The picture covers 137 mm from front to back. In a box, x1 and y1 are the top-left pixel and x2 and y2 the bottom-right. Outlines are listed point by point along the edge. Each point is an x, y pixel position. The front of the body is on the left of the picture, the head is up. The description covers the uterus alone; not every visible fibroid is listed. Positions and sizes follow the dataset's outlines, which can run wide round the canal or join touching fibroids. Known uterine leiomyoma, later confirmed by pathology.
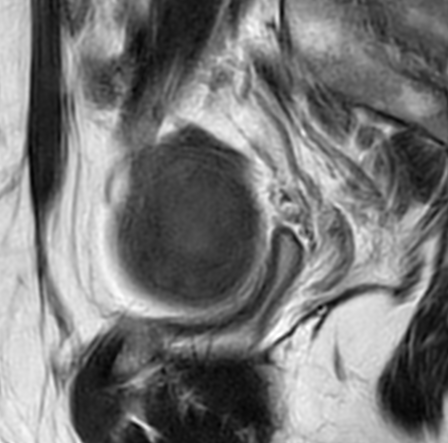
Pelvic MRI, sagittal T2-weighted image, magnified view.
Findings: The slice passes through fibroid tissue at the edge of the uterus. A 5.2 x 4.9 cm leiomyoma is seen.
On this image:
- Leiomyoma: box x1=114 y1=145 x2=260 y2=305
Impression: Uterine leiomyoma, 5.2 x 4.9 cm in this plane.